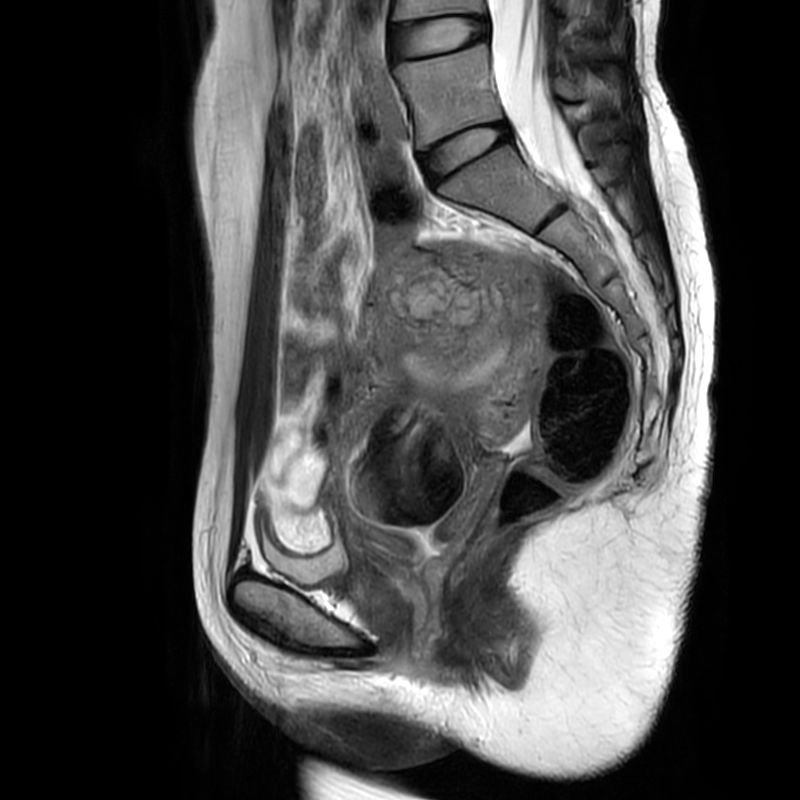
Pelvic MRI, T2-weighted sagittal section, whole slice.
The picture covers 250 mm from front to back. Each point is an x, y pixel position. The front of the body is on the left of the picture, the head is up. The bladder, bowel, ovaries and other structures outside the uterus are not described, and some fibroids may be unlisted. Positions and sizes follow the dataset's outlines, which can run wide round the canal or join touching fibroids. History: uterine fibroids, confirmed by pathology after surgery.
This image runs through the endometrial and endocervical canals. Two leiomyomas are recorded on this image. Leiomyoma 1: 41 x 35 mm, T2 hypointense to the myometrium. Leiomyoma 2: 40 x 23 mm.
Myometrium: (491, 413).
The endometrial canal lies at (479, 374).
The endocervical canal lies at (428, 545).
Leiomyoma 1 lies at (409, 475).
Leiomyoma 2 lies at (437, 296).